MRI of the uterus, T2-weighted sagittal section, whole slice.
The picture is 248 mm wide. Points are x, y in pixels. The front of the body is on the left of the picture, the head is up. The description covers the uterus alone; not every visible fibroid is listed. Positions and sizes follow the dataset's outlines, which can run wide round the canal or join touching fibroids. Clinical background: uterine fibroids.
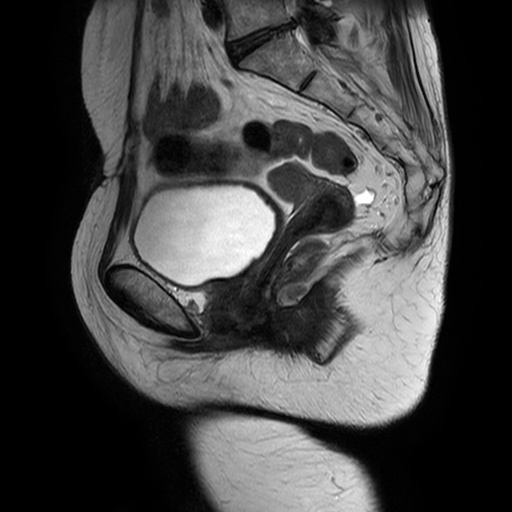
Level: through the cervix and its canal but beside the endometrium.
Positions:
- Myometrium: (292, 182)
- Endocervical canal: (325, 225)